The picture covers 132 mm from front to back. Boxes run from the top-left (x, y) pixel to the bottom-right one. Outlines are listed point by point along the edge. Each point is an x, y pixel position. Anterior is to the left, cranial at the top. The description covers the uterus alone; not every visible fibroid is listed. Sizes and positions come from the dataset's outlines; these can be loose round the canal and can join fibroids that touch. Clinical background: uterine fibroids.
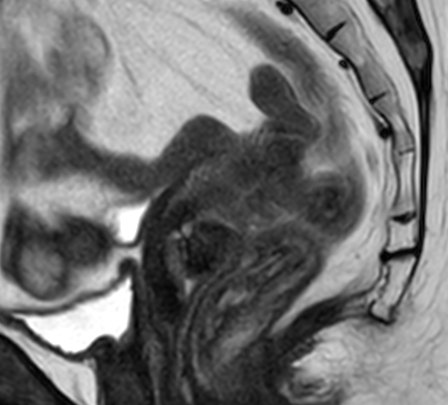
MRI of the uterus, T2-weighted sagittal section, close-up.
Level: through the cervix and its canal but beside the endometrium. At least two nabothian cysts are seen, the largest 5 mm.
[{"name": "uterus with any fibroids", "at": "box (143, 133) to (308, 326)"}, {"name": "endocervical canal", "at": "outline 182,230 187,237 178,239 176,247 183,267 193,279 192,289 187,294 180,291 180,286 168,265 166,254 170,237 178,239 182,235 178,232"}, {"name": "canal at the isthmus", "at": "box (188, 220) to (194, 234)"}, {"name": "nabothian cyst 1", "at": "box (181, 221) to (190, 236)"}, {"name": "nabothian cyst 2", "at": "box (171, 230) to (180, 237)"}]